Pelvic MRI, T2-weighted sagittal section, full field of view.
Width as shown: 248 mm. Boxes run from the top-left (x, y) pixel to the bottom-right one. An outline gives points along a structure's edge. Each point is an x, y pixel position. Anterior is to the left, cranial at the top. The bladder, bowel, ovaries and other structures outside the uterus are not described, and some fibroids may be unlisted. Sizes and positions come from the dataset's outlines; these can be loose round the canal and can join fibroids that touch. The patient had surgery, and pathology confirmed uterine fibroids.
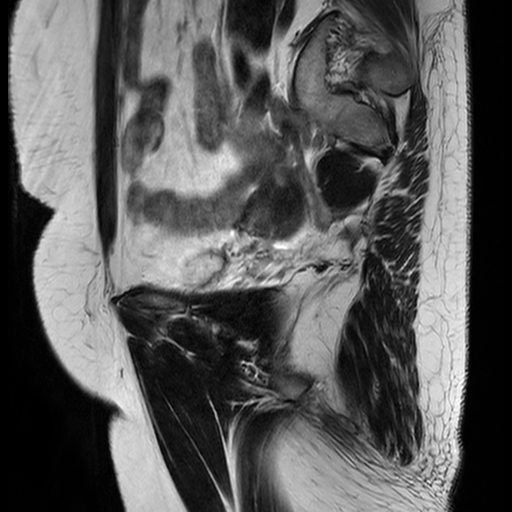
The plane lies through the lateral part of the uterus.
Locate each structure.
The whole uterus is seen at box (235, 178) to (304, 237).